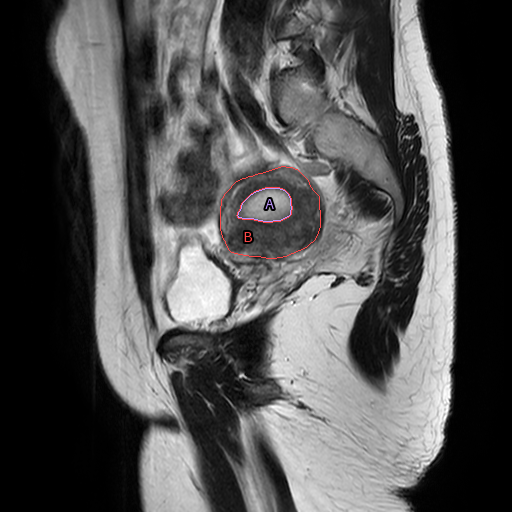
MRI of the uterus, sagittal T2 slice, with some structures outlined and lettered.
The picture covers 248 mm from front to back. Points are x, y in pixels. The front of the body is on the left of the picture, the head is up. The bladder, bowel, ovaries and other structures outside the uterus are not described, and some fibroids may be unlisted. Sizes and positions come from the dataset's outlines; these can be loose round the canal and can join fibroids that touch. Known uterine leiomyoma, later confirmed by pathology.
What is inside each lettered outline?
A: endometrial canal
B: myometrium
The plane lies through the body of the uterus and its endometrium.